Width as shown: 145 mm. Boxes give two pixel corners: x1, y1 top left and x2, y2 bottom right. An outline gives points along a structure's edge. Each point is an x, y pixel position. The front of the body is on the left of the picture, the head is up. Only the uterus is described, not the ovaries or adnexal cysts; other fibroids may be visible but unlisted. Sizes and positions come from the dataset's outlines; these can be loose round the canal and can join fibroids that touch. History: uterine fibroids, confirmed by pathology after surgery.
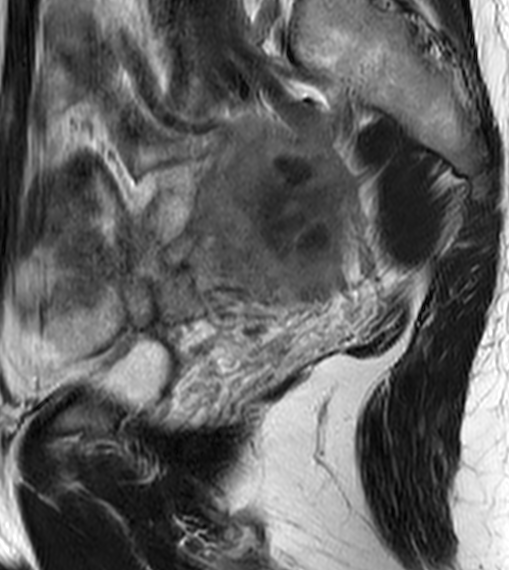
MRI of the female pelvis, T2-weighted sagittal image, cropped.
This image runs through the lateral part of the uterus, away from the endometrium. Two fibroids are recorded on this image. Fibroid 1: 1.1 x 1.0 cm, intramural. Fibroid 2: 1.2 x 0.8 cm, intramural. Both are T2 hypointense to the myometrium.
On this image:
- Uterus with any fibroids: outline 251,123 311,144 344,193 343,287 317,302 240,300 220,288 195,247 191,227 210,152 232,128
- Fibroid 1: box x1=295 y1=220 x2=330 y2=255
- Fibroid 2: box x1=274 y1=157 x2=311 y2=184